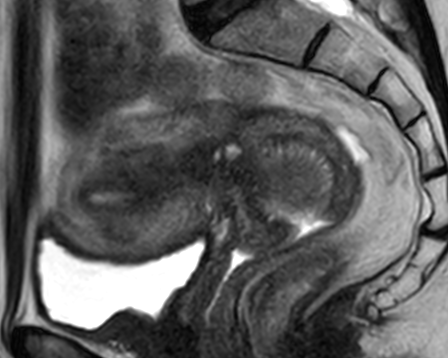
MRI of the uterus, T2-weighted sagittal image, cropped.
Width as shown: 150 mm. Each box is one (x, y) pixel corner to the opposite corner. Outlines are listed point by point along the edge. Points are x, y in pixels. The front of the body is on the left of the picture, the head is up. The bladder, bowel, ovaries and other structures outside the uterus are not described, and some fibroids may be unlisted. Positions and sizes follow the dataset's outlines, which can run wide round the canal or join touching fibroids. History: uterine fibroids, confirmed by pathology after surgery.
Level: through the endometrial and endocervical canals. Anteverted uterus. A fibroid measures 2.5 x 2.1 cm. It is T2 isointense to the myometrium.
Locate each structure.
The uterus with any fibroids is seen at box (57, 104) to (354, 259).
The endocervical canal is seen at outline 283,143 302,144 315,150 323,154 331,164 332,176 330,199 318,223 308,228 296,227 282,218 267,214 258,198 274,202 287,212 302,214 311,210 323,192 323,170 310,155 294,151 270,151 258,156 264,148.
The endometrial canal (part 1) is seen at box (88, 193) to (132, 206).
The endometrial canal (part 2) is seen at box (227, 143) to (239, 159).
The endometrial canal (part 3) is seen at box (215, 148) to (219, 162).
The fibroid is seen at box (252, 152) to (323, 212).